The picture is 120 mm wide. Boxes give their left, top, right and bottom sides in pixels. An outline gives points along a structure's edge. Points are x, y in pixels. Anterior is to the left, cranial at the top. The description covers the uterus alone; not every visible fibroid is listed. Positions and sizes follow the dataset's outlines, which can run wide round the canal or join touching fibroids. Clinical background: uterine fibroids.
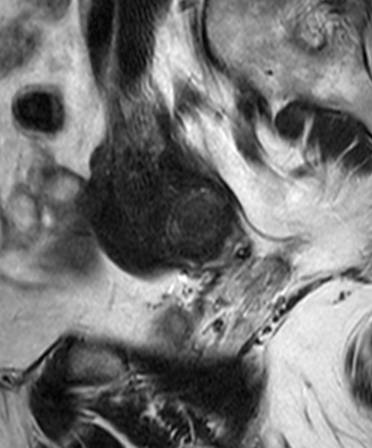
MRI of the pelvis, sagittal T2 slice.
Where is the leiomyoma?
Box left=170, top=195, right=232, bottom=259.
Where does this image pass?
The slice passes through the lateral part of the uterus.
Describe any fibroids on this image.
An intramural leiomyoma at (200, 225) measures 22 x 20 mm.